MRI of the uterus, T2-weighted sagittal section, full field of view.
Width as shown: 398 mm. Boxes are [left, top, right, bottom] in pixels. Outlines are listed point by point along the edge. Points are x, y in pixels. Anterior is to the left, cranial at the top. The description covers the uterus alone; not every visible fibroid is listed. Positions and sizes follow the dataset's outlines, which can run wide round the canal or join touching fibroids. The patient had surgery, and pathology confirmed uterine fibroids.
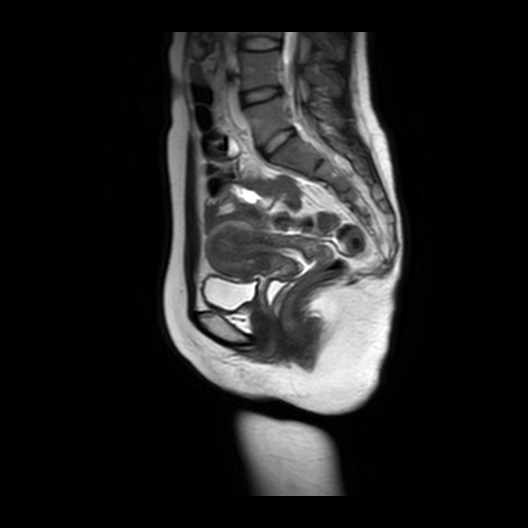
This image runs through the endometrial and endocervical canals. The uterus is anteverted. This slice shows at least three leiomyomas. Leiomyoma 1: 1.1 x 0.8 cm, intramural, low in the anterior body, near the isthmus, T2 hypointense to the myometrium. Leiomyoma 2: 1.1 x 0.9 cm, intramural/subserosal, in the anterior uterine body. Leiomyoma 3: 1.1 x 0.8 cm, submucosal. The distance from leiomyoma 1 to the endometrium is 6 mm.
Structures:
- Uterus: box [205, 221, 326, 279]
- Endometrial and endocervical canal: box [219, 239, 307, 269]
- Leiomyoma 1: box [257, 259, 269, 270]
- Leiomyoma 2: box [241, 270, 252, 279]
- Leiomyoma 3: box [260, 235, 272, 245]